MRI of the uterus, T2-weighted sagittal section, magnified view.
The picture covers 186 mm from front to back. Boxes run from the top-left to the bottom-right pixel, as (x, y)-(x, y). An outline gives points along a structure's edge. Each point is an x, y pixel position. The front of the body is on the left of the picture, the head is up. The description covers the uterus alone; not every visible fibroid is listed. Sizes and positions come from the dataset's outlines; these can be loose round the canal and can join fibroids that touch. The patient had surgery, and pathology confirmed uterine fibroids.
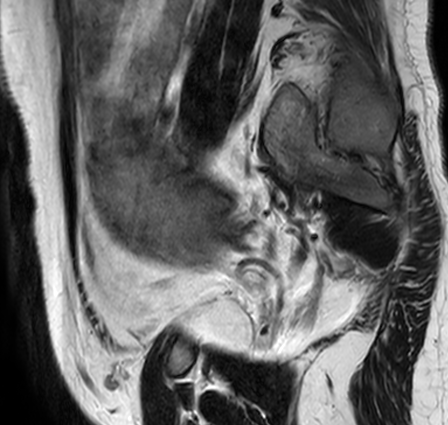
This image runs through the lateral part of the uterus, away from the endometrium. A fibroid measures 4.5 x 3.3 cm. It is larger on neighboring slices.
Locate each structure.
The uterus lies at box (88, 133)-(240, 264).
The fibroid is seen at box (102, 155)-(207, 241).